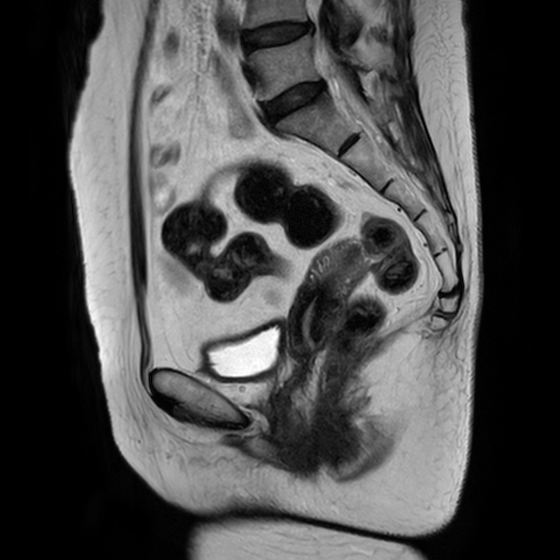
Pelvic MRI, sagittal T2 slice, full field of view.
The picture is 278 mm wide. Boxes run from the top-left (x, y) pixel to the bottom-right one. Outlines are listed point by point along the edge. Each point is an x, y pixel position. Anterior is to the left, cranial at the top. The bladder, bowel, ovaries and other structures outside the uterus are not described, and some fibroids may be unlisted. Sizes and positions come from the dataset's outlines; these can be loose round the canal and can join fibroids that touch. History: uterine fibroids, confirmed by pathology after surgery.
The plane lies through the cervix and its canal but beside the endometrium.
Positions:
- Uterus: outline 350,239 357,239 371,257 370,269 329,313 325,333 310,357 300,358 288,342 289,306 313,256
- Endocervical canal: outline 316,297 313,308 313,316 309,327 309,335 316,346 313,351 310,351 307,348 303,336 302,316